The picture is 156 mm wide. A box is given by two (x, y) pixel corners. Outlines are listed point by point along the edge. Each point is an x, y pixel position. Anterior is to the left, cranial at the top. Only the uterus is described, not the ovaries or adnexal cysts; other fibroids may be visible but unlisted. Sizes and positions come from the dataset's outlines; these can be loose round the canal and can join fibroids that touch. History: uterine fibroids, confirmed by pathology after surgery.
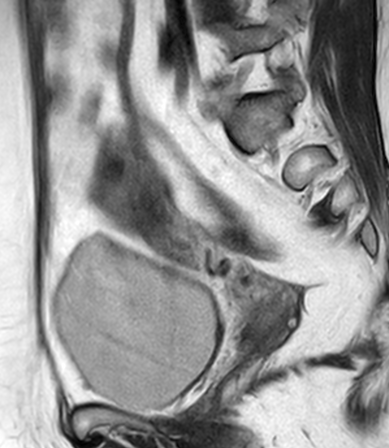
Pelvic MRI, T2-weighted sagittal image, magnified view.
Level: through the lateral part of the uterus. A 7 x 6 mm intramural fibroid is seen. This slice cuts it off-center.
The uterus with any fibroids lies at outline (107, 126) (133, 133) (167, 167) (173, 200) (180, 212) (202, 228) (229, 258) (246, 260) (256, 271) (301, 289) (295, 327) (273, 350) (255, 354) (236, 350) (230, 333) (230, 289) (216, 276) (180, 264) (154, 250) (130, 223) (105, 215) (92, 203) (90, 174).
Fibroid: box (108, 159)-(124, 173).